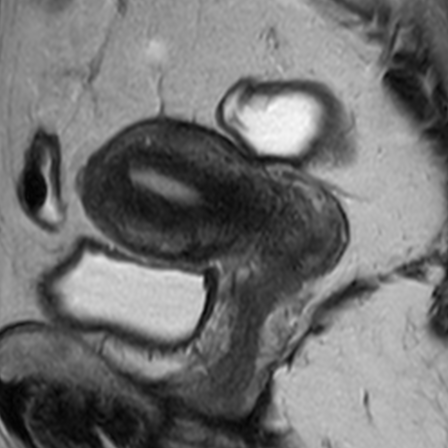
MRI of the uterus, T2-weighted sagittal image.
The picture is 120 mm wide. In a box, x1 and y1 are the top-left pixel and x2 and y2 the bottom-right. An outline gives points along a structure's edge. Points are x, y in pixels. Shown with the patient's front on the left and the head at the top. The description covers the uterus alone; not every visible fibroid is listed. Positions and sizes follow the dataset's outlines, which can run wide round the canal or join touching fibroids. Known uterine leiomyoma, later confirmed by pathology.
Level: through the endometrial canal. A leiomyoma in the fundus measures 14 x 12 mm.
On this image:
- Uterus with any fibroids: outline 154,120 199,125 253,159 309,176 331,206 329,255 308,270 266,273 232,255 150,257 100,233 85,206 89,158
- Endometrial canal: outline 132,167 159,172 186,185 196,194 196,201 185,203 170,199 136,181 130,176
- Leiomyoma: outline 94,165 103,165 121,174 130,188 129,197 105,199 91,206 85,197 85,179 87,172